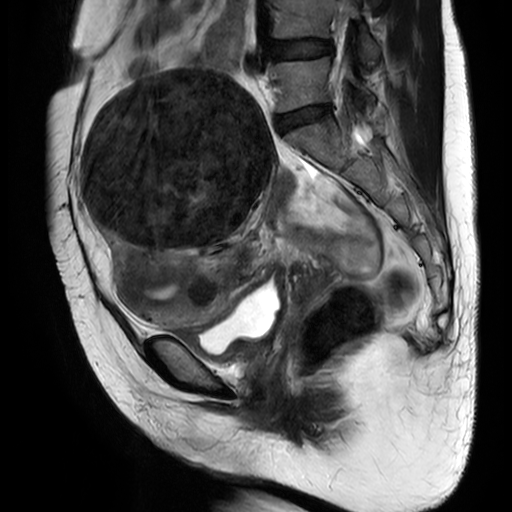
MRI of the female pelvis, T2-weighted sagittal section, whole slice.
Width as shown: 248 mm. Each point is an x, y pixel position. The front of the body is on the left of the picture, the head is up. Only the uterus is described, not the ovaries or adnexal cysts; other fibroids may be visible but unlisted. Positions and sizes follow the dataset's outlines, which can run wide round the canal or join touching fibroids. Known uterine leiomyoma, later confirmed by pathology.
The plane lies through the endometrial canal. At least two fibroids are seen. Fibroid 1: 9.8 x 8.8 cm. Fibroid 2: 1.6 x 1.4 cm, intramural, in the anterior body. Both are hypointense to the myometrium on T2.
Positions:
- Myometrium: (230, 262)
- Endometrial canal: (167, 291)
- Fibroid 1: (181, 159)
- Fibroid 2: (202, 292)